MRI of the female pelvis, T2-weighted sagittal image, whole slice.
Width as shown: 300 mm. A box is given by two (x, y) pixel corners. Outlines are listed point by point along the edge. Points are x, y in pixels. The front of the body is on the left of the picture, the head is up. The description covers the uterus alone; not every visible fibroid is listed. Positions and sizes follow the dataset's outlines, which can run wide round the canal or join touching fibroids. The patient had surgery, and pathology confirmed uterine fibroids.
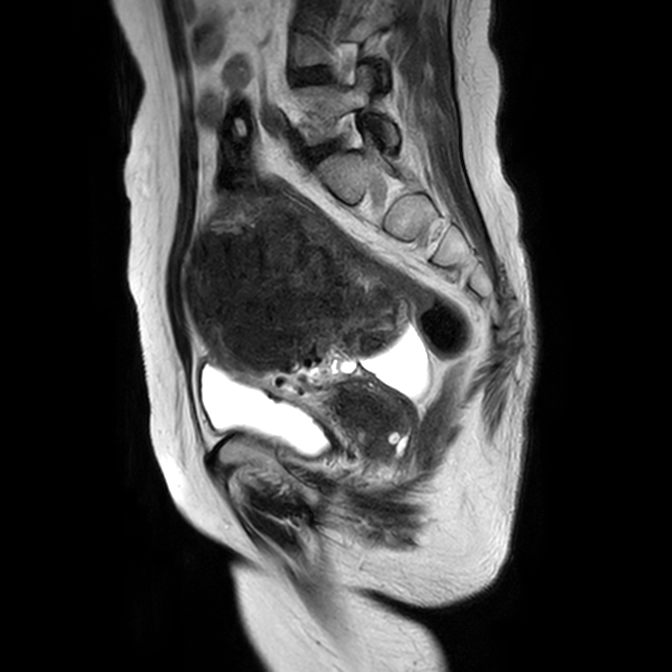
This image runs through the lateral part of the uterus, away from the endometrium. There is a 7.6 x 6.6 cm intramural fibroid. It lies within the myometrium and reaches the serosal surface. It is hypointense to the myometrium on T2. A 6 mm nabothian cyst is seen.
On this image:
- Uterus with any fibroids (part 1): box (187, 175)-(410, 377)
- Uterus with any fibroids (part 2): box (324, 378)-(409, 464)
- Fibroid: box (194, 210)-(343, 359)
- Nabothian cyst: box (389, 433)-(400, 443)